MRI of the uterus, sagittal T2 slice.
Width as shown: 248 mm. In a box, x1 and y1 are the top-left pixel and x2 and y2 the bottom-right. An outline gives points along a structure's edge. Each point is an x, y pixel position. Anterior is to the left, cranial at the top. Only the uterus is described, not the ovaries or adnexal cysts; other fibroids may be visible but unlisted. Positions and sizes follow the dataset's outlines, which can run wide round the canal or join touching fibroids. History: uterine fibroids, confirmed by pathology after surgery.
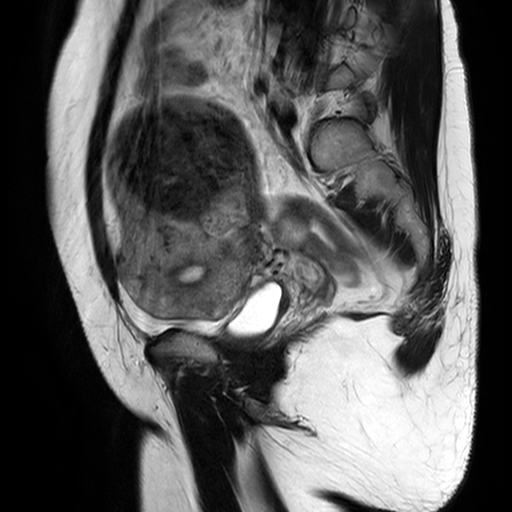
The slice passes through the body of the uterus and its endometrium. A 66 x 62 mm intramural/subserosal fibroid is seen. It lies mostly within the myometrium and has a subserosal part. It is T2 hypointense to the myometrium.
On this image:
- Uterus with any fibroids: outline 181,94 212,98 230,110 246,131 248,150 259,171 259,224 265,237 259,267 236,301 218,316 205,319 146,311 129,295 117,263 121,224 108,169 115,129 133,107
- Endometrium: box x1=178 y1=267 x2=201 y2=280
- Fibroid: outline 181,94 222,103 243,125 248,141 244,162 227,176 211,208 187,222 167,220 145,209 120,177 114,152 116,127 128,110